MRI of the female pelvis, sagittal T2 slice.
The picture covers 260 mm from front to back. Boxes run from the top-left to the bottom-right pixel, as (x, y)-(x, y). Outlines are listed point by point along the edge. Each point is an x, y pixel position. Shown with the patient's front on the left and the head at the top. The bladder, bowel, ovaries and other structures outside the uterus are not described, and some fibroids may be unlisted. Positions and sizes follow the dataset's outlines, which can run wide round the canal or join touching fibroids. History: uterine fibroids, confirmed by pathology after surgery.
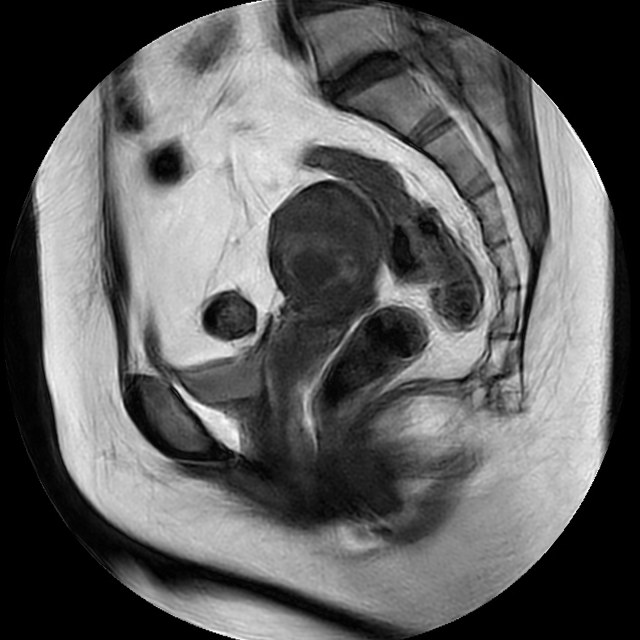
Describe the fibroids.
An intramural leiomyoma at (312, 268) measures 1.9 x 1.5 cm. It is T2 hypointense to the myometrium.
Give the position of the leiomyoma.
Box (295, 250)-(339, 286).
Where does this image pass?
The slice passes through the lateral part of the uterus, away from the endometrium.